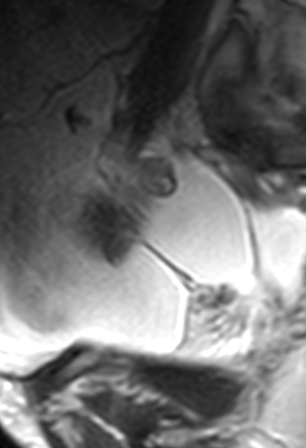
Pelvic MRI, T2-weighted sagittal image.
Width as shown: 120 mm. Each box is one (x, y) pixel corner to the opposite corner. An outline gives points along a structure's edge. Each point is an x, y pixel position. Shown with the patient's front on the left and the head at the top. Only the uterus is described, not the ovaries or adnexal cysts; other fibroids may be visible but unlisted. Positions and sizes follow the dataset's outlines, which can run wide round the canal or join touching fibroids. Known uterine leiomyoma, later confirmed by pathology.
Findings: The slice passes through fibroid tissue at the edge of the uterus. A 28 x 25 mm myoma is seen. It has heterogeneous T2 signal.
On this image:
- Myoma: box (84, 199) to (152, 264)
Impression: Uterine myoma, 28 x 25 mm in this plane.